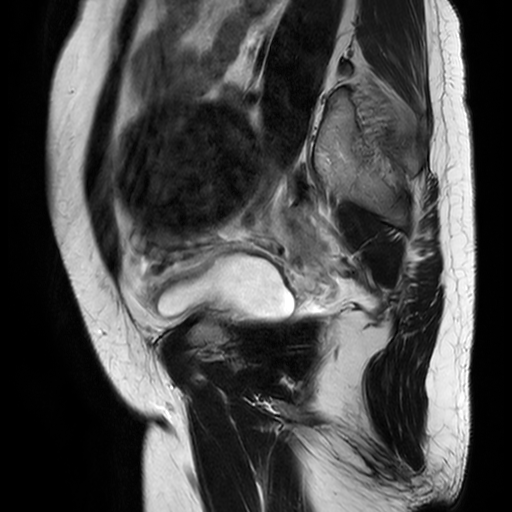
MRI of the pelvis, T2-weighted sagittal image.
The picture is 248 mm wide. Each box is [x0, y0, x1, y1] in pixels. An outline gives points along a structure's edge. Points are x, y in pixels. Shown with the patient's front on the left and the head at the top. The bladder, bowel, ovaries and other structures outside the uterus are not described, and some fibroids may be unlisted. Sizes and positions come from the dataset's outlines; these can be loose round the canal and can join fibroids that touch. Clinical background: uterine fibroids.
This image runs through the lateral part of the uterus. A fibroid measures 76 x 70 mm. It is T2 hypointense to the myometrium.
The uterus with any fibroids is seen at outline 162,100 233,104 248,115 261,144 263,171 258,190 237,214 203,235 151,237 136,225 120,193 121,132 130,116.
Fibroid: outline 162,100 233,104 248,115 259,138 263,171 258,190 237,214 213,228 176,231 136,222 121,196 121,132 130,116.